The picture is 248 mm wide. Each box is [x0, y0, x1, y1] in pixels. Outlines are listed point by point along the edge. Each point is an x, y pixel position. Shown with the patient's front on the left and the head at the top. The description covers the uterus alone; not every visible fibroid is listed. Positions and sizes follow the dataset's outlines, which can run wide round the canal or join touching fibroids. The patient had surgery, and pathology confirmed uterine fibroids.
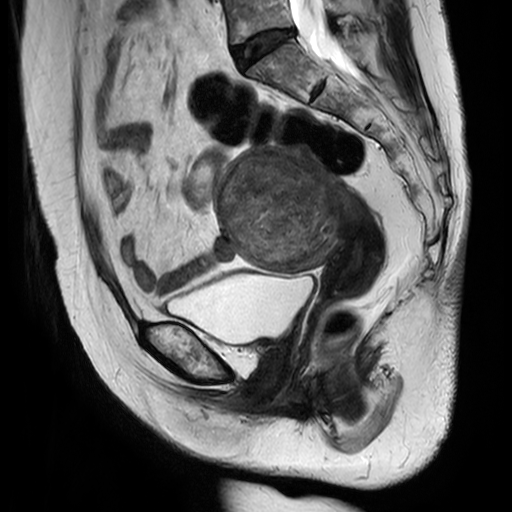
MRI of the uterus, T2-weighted sagittal section, whole slice.
Level: through the cervix and its canal but beside the endometrium. A leiomyoma measures 58 x 52 mm. It has intermediate T2 signal.
The uterus is seen at outline 257,146 311,156 354,189 377,217 385,255 363,289 327,294 322,289 323,264 293,273 274,272 237,256 224,242 214,213 215,187 226,165.
The endocervical canal lies at outline 357,241 361,243 360,267 349,275 343,282 338,284 341,275 347,268 354,253.
The leiomyoma is seen at outline 256,157 291,162 334,198 336,228 317,253 270,264 255,259 232,237 222,214 221,194 230,174.